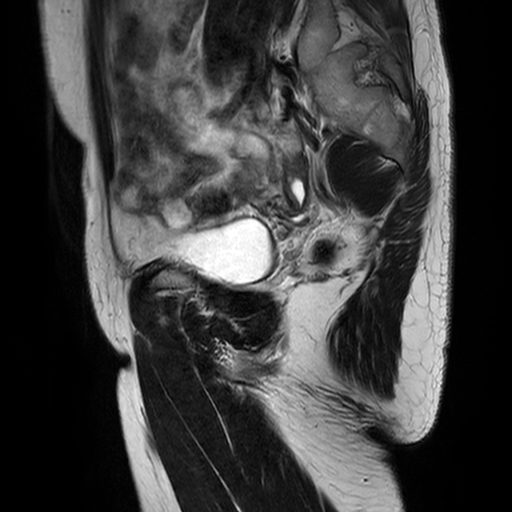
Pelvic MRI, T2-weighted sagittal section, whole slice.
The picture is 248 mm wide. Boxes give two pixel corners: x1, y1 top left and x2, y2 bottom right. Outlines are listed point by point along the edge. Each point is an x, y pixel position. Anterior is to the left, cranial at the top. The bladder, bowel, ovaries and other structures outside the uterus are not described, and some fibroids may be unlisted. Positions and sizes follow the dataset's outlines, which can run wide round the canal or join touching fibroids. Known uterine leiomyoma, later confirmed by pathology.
The slice passes through fibroid tissue at the edge of the uterus. A fibroid measures 18 x 15 mm.
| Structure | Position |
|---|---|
| fibroid | box x1=195 y1=187 x2=230 y2=213 |